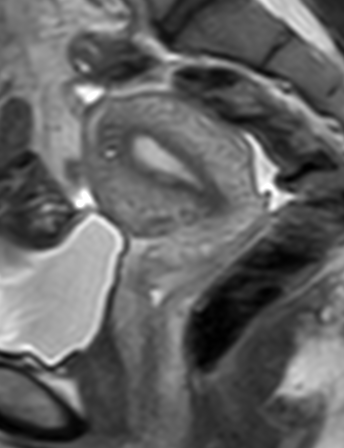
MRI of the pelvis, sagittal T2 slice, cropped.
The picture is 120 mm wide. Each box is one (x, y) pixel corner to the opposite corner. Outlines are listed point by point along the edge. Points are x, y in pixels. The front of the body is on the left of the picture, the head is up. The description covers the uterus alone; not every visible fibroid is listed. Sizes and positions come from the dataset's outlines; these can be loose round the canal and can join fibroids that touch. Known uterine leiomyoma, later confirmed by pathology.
Level: through the endometrial canal. A myoma at the anterior fundus measures 1.6 x 1.0 cm. It is hypointense to the myometrium on T2. Endometrial thickness is about 7 mm here.
The uterus lies at outline 137,96 202,105 235,131 248,150 261,200 252,226 220,252 146,278 137,259 157,241 129,235 105,215 85,165 87,122 96,107.
The endometrial canal occupies outline 139,135 146,135 161,146 194,178 204,185 211,194 200,191 170,172 146,170 139,165 131,150 131,144.
The myoma is seen at outline 109,113 118,116 124,133 120,148 111,157 102,152 98,139 98,124.